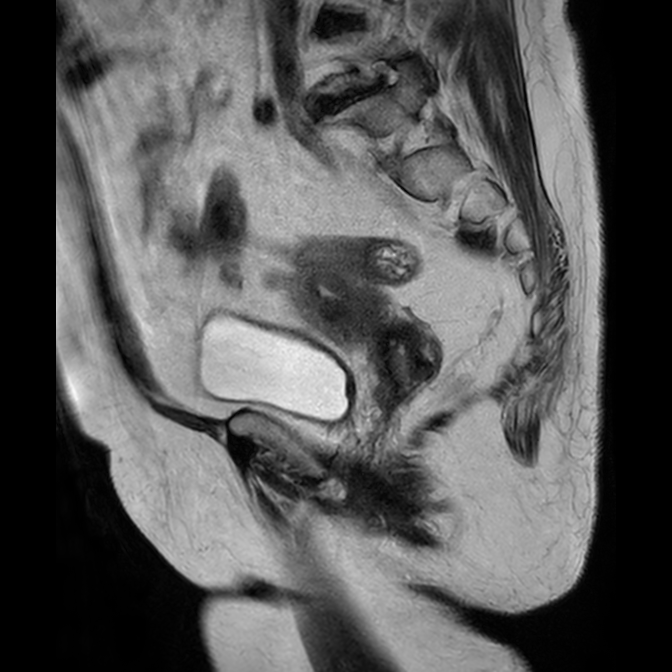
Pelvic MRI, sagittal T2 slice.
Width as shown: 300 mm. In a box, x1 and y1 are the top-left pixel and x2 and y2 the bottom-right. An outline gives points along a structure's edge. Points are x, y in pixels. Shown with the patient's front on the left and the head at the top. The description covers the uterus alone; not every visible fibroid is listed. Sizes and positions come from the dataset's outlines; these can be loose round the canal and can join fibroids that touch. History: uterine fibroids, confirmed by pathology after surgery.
The plane lies through the endocervical canal and the edge of the endometrial canal. At least two nabothian cysts are seen, the largest 5 mm.
[{"name": "uterus with any fibroids", "at": "box x1=290 y1=263 x2=430 y2=401"}, {"name": "endocervical canal", "at": "outline 395,340 402,341 397,350 401,355 405,352 404,349 408,349 405,356 411,363 411,369 406,387 408,388 412,382 416,383 408,392 402,391 399,394 399,380 390,367 392,357 385,357 389,347 397,343"}, {"name": "endometrial canal", "at": "outline 319,285 321,285 333,294 342,297 342,298 341,299 336,299 333,298 330,295 321,297 319,290"}, {"name": "nabothian cyst 1", "at": "box x1=398 y1=345 x2=404 y2=354"}, {"name": "nabothian cyst 2", "at": "box x1=389 y1=340 x2=396 y2=345"}]